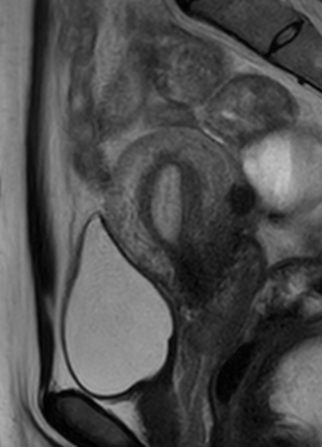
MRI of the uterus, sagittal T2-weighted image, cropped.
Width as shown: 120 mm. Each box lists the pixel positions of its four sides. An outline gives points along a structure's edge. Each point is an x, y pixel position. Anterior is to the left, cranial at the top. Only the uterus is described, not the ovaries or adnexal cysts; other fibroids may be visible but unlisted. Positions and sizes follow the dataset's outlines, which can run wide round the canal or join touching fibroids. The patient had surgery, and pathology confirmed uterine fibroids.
Level: through the endometrial canal. There is a 13 x 10 mm intramural/subserosal myoma in the posterior uterine body. The distance from it to the endometrium is 17 mm. It is T2 hypointense to the myometrium. The endometrium is about 11 mm thick on this image.
Whole uterus: box left=108, top=129, right=252, bottom=351.
Endometrial canal: box left=151, top=164, right=182, bottom=246.
Myoma: box left=227, top=181, right=252, bottom=215.